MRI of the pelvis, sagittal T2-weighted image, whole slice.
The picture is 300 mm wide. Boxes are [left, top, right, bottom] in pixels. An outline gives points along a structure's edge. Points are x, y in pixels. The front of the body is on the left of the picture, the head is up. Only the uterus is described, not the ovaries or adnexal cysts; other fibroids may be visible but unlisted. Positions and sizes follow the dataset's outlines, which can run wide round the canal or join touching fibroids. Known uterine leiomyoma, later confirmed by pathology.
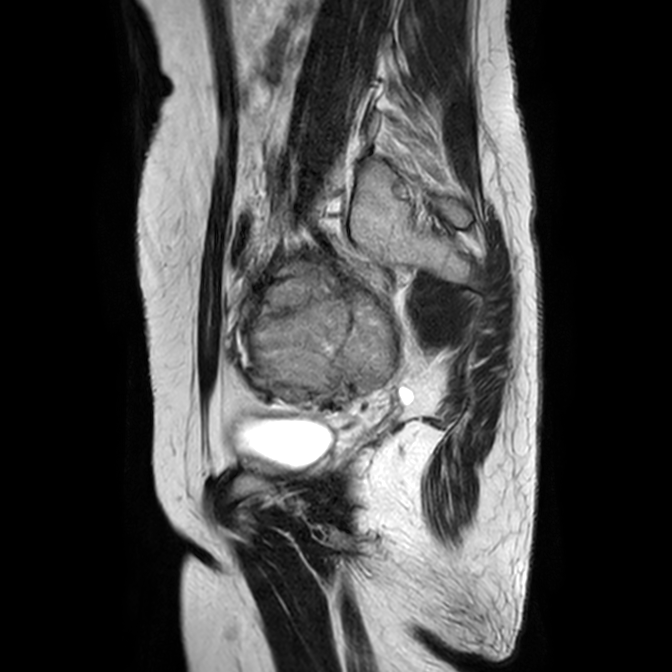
The plane lies through the lateral part of the uterus. An intramural/subserosal leiomyoma measures 7.0 x 6.3 cm. It lies mostly within the myometrium and has a subserosal part. It has intermediate T2 signal.
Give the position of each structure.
The uterus with any fibroids occupies box [237, 248, 400, 405].
The leiomyoma occupies box [251, 261, 398, 405].